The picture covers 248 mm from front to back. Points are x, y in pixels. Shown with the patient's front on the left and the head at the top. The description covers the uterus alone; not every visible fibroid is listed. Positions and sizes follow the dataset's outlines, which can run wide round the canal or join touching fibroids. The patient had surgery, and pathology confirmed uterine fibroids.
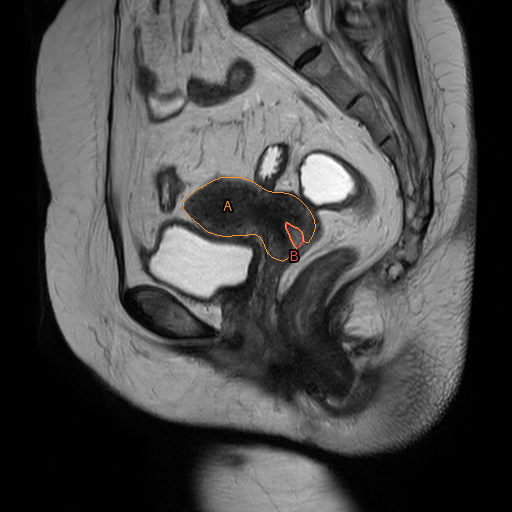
MRI of the pelvis, sagittal T2 slice, with lettered outlines.
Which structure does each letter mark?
A: myometrium and cervical stroma
B: endocervical canal
Level: through the cervix and its canal but beside the endometrium.